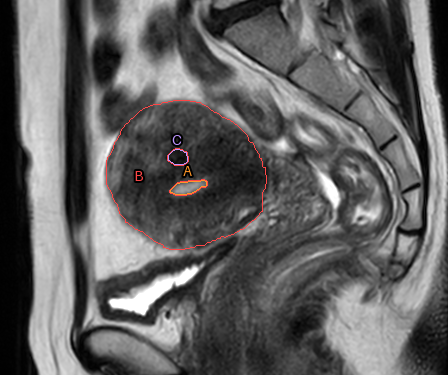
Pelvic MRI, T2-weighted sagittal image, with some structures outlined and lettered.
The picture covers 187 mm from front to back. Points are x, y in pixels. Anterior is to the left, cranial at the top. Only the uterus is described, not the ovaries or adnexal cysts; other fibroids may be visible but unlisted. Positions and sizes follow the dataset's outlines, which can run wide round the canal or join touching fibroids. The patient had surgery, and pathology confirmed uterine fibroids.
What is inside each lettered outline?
A: endometrial canal
B: myometrium
C: myoma
Level: through the endometrial canal. An intramural myoma high in the posterior body, near the fundus at (177, 157) measures 9 x 7 mm.